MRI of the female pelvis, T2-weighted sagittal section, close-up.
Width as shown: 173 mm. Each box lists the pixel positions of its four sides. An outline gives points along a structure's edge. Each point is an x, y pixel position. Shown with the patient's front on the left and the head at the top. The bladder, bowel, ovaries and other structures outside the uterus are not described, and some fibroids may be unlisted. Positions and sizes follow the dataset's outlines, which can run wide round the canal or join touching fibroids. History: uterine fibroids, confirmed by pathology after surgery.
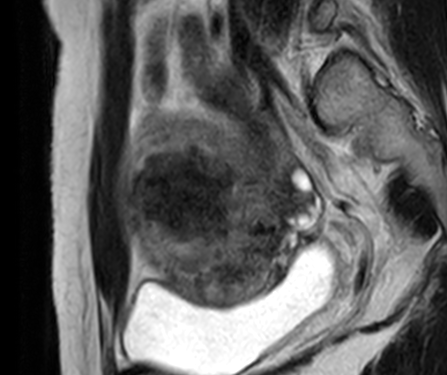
The plane lies through the lateral part of the uterus. There is a 4.0 x 3.9 cm myoma. It is T2 hypointense to the myometrium.